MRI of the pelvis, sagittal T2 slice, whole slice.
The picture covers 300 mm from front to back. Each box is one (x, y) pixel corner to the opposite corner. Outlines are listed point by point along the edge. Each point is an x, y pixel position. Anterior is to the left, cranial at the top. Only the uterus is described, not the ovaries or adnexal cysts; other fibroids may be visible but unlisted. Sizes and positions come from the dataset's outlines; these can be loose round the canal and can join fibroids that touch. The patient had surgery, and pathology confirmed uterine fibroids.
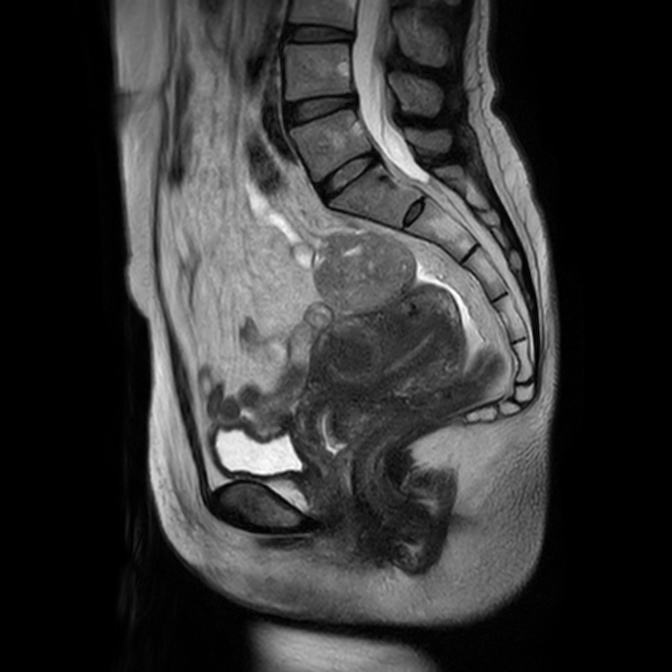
The plane lies through the endometrial and endocervical canals. The uterus is retroverted. In this plane the uterus measures 110 x 79 mm, leiomyomas included. Two leiomyomas are recorded on this image. Leiomyoma 1: 47 x 38 mm, subserosal, off the anterior fundus, intermediate T2 signal. Leiomyoma 2: 31 x 30 mm, in the anterior body just above the isthmus, T2 isointense to the myometrium. More than half of leiomyoma 1 projects beyond the myometrium. Endometrial thickness is about 3 mm here.
Whole uterus: box (291, 231) to (465, 470).
The endocervical canal is seen at outline 328,402 331,402 333,405 333,418 330,424 330,432 333,439 338,444 346,445 333,457 331,452 325,450 321,446 321,439 317,430 317,413 324,408.
The endometrial canal is seen at outline 433,328 438,329 433,341 425,349 394,370 388,373 384,372 390,364 420,344 425,334.
Leiomyoma 1: box (314, 231) to (415, 312).
Leiomyoma 2: box (317, 318) to (381, 380).